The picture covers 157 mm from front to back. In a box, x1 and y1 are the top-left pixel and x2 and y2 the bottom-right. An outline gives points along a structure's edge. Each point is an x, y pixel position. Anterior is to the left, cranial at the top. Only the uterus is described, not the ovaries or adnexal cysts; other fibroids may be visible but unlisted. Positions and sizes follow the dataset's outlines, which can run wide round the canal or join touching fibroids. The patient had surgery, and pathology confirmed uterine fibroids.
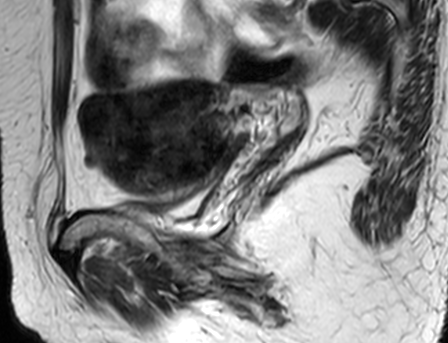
MRI of the pelvis, T2-weighted sagittal image, magnified view.
Level: through the uterine canal. A leiomyoma at (97, 116) measures 1.2 x 1.1 cm. It is T2 hypointense to the myometrium.